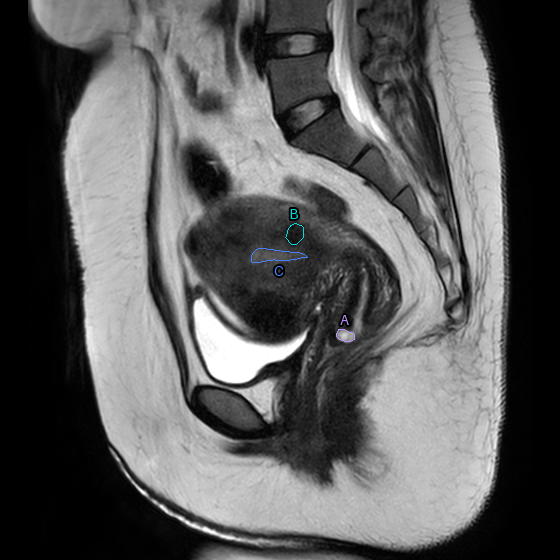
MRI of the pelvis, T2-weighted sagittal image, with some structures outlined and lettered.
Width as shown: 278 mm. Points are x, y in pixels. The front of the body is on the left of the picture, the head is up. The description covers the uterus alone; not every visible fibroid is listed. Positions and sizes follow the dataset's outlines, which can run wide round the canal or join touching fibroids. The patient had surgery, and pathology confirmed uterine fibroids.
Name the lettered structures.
A: nabothian cyst
B: myoma 3
C: endometrial canal
This image runs through the endometrial and endocervical canals. The uterus lies anteverted. Five myomas are recorded on this image. Myoma 1 at (272, 318): 41 x 30 mm, intramural/subserosal, in the anterior body just below the fundus, T2 hypointense to the myometrium. Myoma 2 at (195, 245): 15 x 13 mm, intramural/subserosal, in the posterior fundus. Myoma 3 at (295, 233): 11 x 9 mm, in the posterior uterine body, T2 hypointense to the myometrium. Myoma 4 at (239, 239): 10 x 7 mm, in the posterior fundus. Myoma 5 at (230, 215): 12 x 5 mm, at the posterior fundus. There is a nabothian cyst of 10 mm.